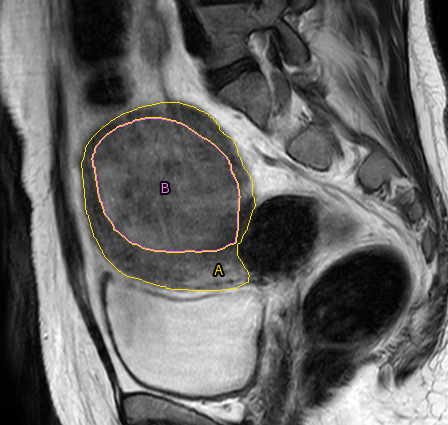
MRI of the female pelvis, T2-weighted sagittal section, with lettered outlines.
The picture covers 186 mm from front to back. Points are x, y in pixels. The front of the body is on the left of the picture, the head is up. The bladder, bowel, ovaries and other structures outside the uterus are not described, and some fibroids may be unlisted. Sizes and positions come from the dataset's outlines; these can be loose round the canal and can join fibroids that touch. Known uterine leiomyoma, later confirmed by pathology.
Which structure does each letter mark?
A: myometrium
B: myoma
This image runs through the lateral part of the uterus. A myoma measures 70 x 54 mm. It is about isointense to the myometrium on T2.